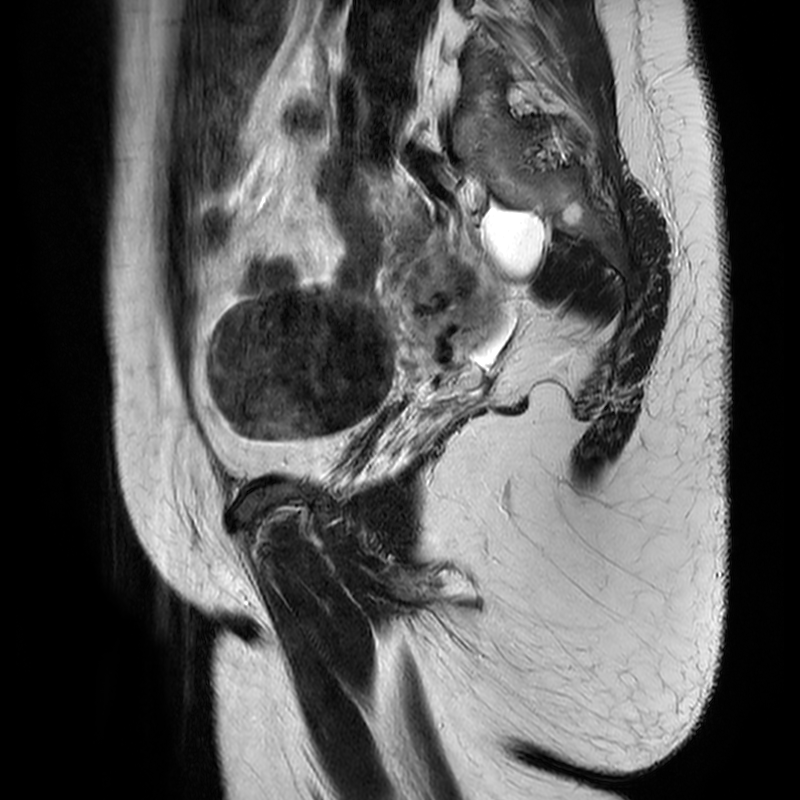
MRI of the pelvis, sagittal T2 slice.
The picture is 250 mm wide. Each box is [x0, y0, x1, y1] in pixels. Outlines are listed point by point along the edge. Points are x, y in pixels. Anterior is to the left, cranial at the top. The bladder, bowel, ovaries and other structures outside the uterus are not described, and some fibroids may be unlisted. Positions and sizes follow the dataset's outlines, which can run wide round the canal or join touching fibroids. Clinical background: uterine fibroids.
Level: through a fibroid, away from the endometrium. A 60 x 51 mm myoma is seen.
The myoma is seen at box [204, 285, 393, 445].